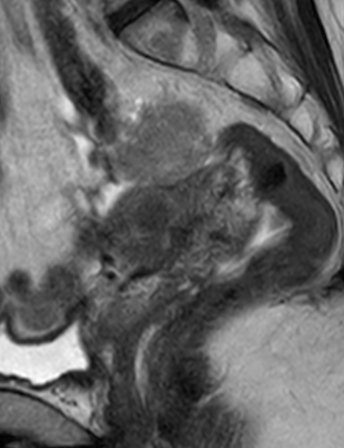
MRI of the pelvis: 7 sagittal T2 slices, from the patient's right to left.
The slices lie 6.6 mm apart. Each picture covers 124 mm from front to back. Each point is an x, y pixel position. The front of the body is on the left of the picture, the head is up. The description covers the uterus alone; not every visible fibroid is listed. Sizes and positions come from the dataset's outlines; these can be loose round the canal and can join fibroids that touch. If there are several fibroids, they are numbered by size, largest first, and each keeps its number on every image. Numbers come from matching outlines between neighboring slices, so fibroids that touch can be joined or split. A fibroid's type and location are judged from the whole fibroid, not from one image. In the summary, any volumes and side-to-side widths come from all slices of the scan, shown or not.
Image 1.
The plane lies through the right lateral part of the uterus. Two myomas are recorded on this image. Myoma 1 at (169, 143): 38 x 32 mm, subserosal, off the anterior fundus. Myoma 2 at (148, 229): 36 x 32 mm, intramural/subserosal, in the anterior body just above the isthmus.
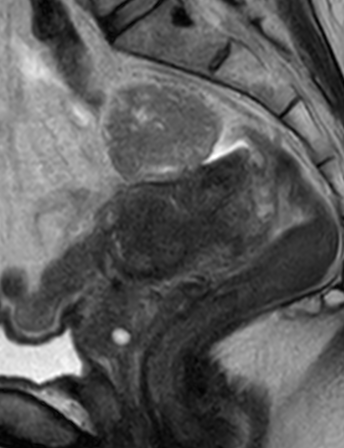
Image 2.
This image runs through the right lateral part of the uterus. This slice shows at least two myomas. Myoma 1 at (154, 132): 43 x 38 mm, subserosal, off the anterior fundus, intermediate T2 signal. Myoma 2 at (149, 237): 38 x 36 mm, intramural/subserosal, low in the anterior body, near the isthmus. There is a nabothian cyst of 7 mm.
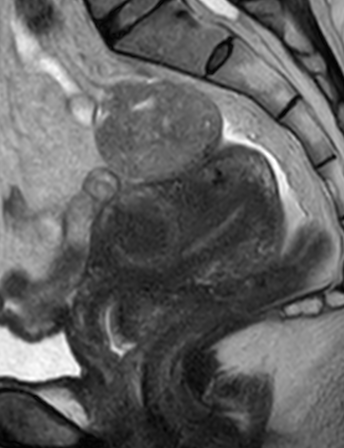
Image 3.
The plane lies along the endocervical canal and up the endometrial canal. This slice shows at least two myomas. Myoma 1 at (159, 132): 47 x 38 mm, subserosal, off the anterior fundus, intermediate T2 signal. Myoma 2 at (140, 227): 31 x 30 mm, intramural/subserosal, low in the anterior body, near the isthmus.
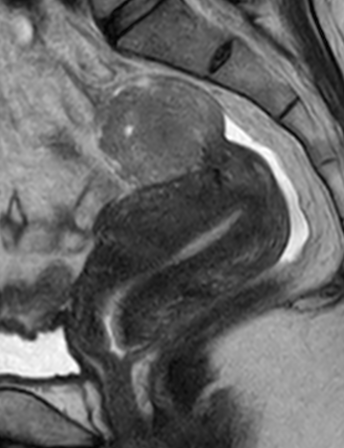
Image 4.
This image runs along the endocervical canal and up the endometrial canal. In this plane the uterus measures 106 x 78 mm, myomas included. At least one myoma is seen. Myoma 1 at (156, 130): 46 x 41 mm, subserosal, off the anterior fundus, intermediate T2 signal. More than half of myoma 1 projects beyond the myometrium.
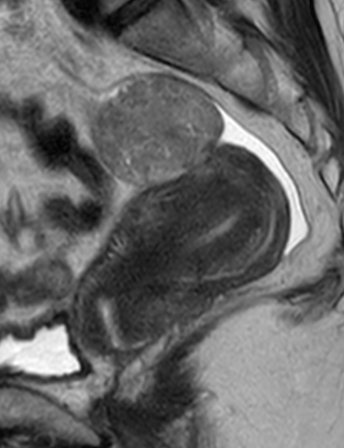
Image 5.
This image runs through the endometrial and endocervical canals. One myoma is recorded on this image. Myoma 1 at (151, 132): 48 x 40 mm, subserosal, off the anterior fundus, intermediate T2 signal.
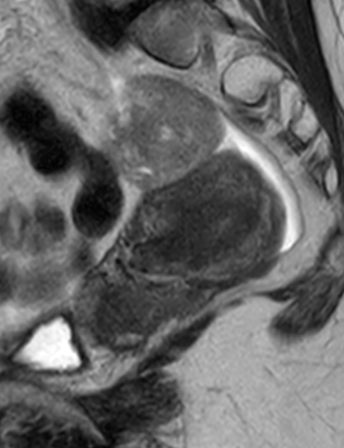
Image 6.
The plane lies through the left lateral part of the uterus. One myoma is recorded on this image. Myoma 1 at (163, 133): 44 x 42 mm, subserosal, off the anterior fundus, intermediate T2 signal.
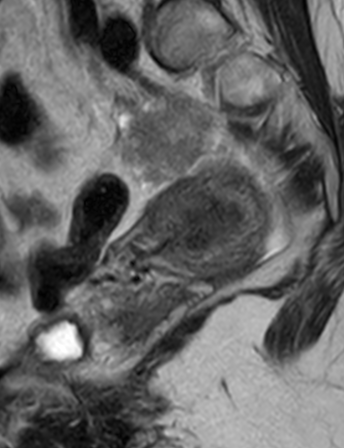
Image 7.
The slice passes through the left lateral part of the uterus. One myoma is recorded on this image. Myoma 1 at (161, 144): 36 x 28 mm, subserosal, off the anterior fundus.
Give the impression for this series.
- The uterus lies retroverted.
- The uterus measures 106 x 78 mm on its largest sagittal section.
- There are at least two myomas.
- Myoma 1, the largest (image 5): 48 x 40 mm, subserosal, off the anterior fundus, intermediate T2 signal.
- Myoma 2 (image 2): 38 x 36 mm, intramural/subserosal, in the anterior body just above the isthmus.
- One nabothian cyst of 7 mm.